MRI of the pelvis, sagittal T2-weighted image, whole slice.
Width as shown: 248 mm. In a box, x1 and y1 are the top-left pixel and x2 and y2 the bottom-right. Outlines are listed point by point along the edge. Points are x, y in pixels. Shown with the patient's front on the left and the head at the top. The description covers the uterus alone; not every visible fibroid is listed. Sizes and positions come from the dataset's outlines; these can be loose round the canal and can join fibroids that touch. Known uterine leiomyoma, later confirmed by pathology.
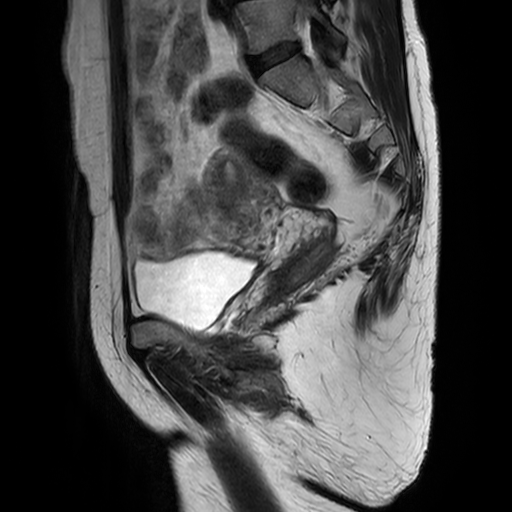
The plane lies through the endometrial canal.
Structures:
- Whole uterus: outline 222,149 239,150 263,175 264,197 258,225 248,235 233,236 221,232 207,209 204,196 206,166
- Endometrial canal: box x1=225 y1=162 x2=235 y2=187